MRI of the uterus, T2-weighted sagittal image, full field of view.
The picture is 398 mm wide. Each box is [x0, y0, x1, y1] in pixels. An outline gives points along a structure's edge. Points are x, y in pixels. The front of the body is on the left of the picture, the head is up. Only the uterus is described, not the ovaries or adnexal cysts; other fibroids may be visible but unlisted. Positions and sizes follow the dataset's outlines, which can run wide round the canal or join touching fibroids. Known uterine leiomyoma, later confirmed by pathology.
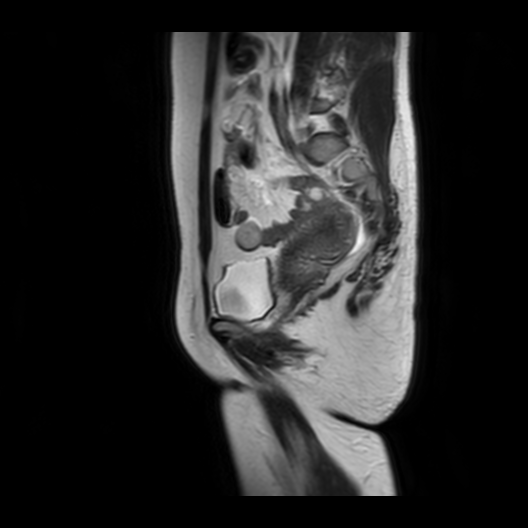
Level: through the lateral part of the uterus, away from the endometrium.
The uterus with any fibroids is seen at outline 339,202 352,204 356,211 357,238 353,247 347,255 338,259 306,261 302,266 301,285 290,291 281,290 278,286 280,256 294,230 312,212 329,203.